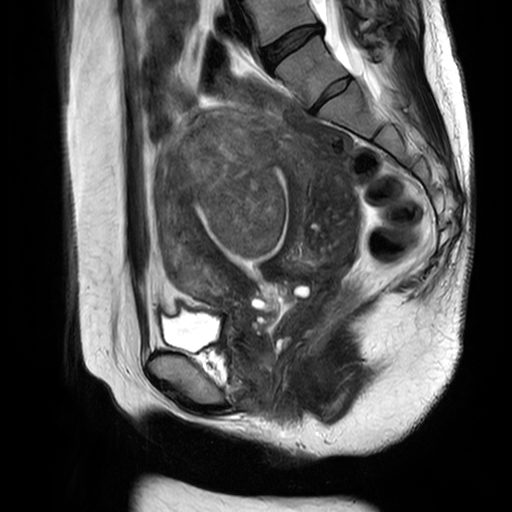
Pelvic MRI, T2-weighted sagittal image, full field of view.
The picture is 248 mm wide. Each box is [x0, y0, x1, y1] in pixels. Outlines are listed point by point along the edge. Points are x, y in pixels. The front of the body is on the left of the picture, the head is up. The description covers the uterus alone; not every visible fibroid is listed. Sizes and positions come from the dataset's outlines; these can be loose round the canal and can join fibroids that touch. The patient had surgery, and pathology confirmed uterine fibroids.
The plane lies through the endometrial and endocervical canals. The uterus is 136 x 102 mm on this image, fibroids included. At least two fibroids are seen. Fibroid 1: 71 x 41 mm, submucosal. Fibroid 2: 42 x 26 mm, intramural, reaching the serosa. At least seven nabothian cysts are seen, the largest 9 mm.
The whole uterus occupies box [152, 104, 364, 381].
Endometrial and endocervical canal: box [194, 167, 296, 351].
Fibroid 1 occupies box [179, 120, 285, 260].
Fibroid 2 occupies box [303, 167, 355, 252].
Nabothian cyst 1 lies at box [292, 286, 309, 298].
Nabothian cyst 2 lies at box [250, 298, 264, 309].
Nabothian cyst 3 occupies box [277, 339, 281, 349].
Nabothian cyst 4 is seen at box [257, 317, 263, 322].
Nabothian cyst 5 occupies box [252, 322, 256, 328].
Nabothian cyst 6 is seen at box [257, 331, 260, 335].
Nabothian cyst 7 occupies box [279, 297, 281, 301].